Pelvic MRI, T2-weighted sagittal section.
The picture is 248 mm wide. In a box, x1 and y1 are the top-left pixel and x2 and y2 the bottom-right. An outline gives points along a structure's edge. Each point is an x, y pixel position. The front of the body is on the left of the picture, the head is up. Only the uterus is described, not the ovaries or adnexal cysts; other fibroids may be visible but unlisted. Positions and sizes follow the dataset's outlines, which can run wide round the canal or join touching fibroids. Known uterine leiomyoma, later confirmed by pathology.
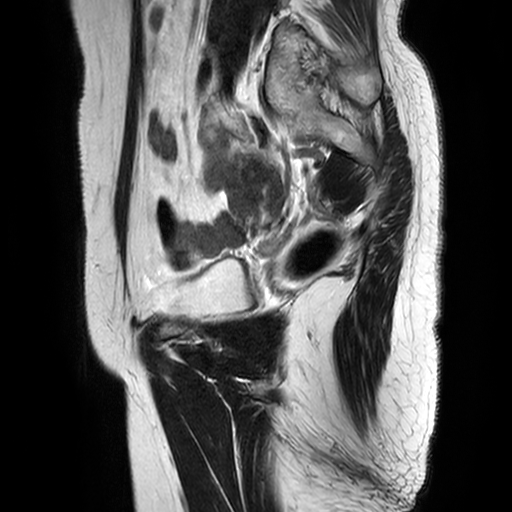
The slice passes through the lateral part of the uterus, away from the endometrium.
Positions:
- Uterus with any fibroids: outline 240,152 265,158 279,174 285,196 280,215 253,234 235,222 224,187 234,156